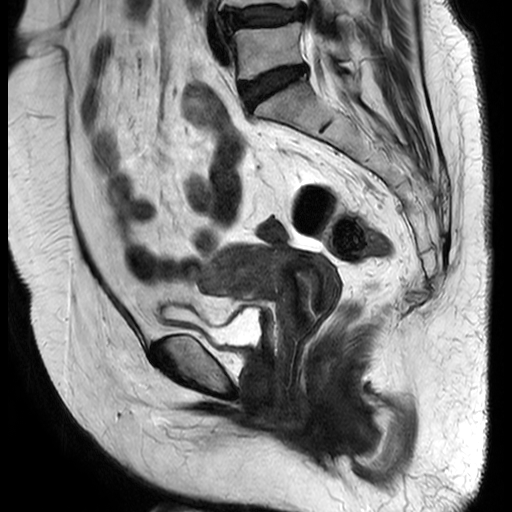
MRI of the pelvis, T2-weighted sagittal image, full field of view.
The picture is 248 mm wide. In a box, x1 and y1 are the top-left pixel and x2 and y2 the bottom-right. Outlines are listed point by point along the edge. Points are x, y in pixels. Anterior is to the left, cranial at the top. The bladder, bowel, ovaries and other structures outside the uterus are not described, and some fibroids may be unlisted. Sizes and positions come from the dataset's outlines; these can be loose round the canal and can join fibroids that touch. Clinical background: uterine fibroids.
Level: through the endocervical canal, with the endometrium out of plane.
Positions:
- Uterus: box x1=197 y1=244 x2=335 y2=340
- Endocervical canal: box x1=296 y1=271 x2=318 y2=321